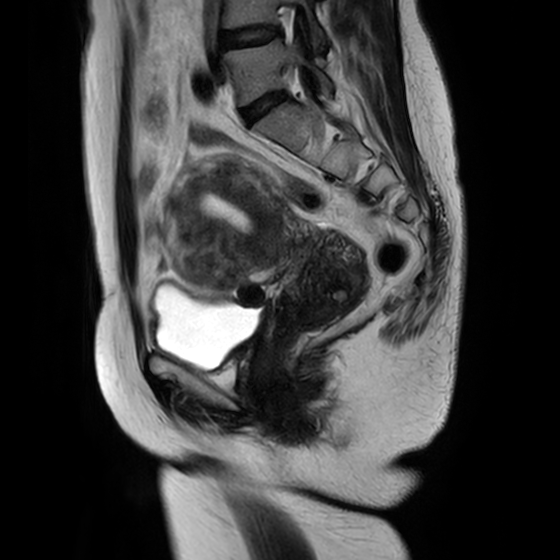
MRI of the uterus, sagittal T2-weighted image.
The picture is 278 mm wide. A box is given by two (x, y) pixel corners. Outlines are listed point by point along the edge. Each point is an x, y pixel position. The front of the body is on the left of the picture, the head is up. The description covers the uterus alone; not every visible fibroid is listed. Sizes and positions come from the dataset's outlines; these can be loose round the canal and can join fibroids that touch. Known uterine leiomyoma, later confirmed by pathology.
The slice passes through the body of the uterus and its endometrium. Two fibroids are recorded on this image. Fibroid 1 at (249, 295): 14 x 12 mm, intramural/subserosal, in the anterior body, T2 hypointense to the myometrium. Fibroid 2 at (228, 168): 12 x 8 mm, intramural, at the posterior fundus. Fibroid 1 lies mostly within the myometrium and has a subserosal part. The endometrium is about 9 mm thick on this image. There is a nabothian cyst of 7 mm.